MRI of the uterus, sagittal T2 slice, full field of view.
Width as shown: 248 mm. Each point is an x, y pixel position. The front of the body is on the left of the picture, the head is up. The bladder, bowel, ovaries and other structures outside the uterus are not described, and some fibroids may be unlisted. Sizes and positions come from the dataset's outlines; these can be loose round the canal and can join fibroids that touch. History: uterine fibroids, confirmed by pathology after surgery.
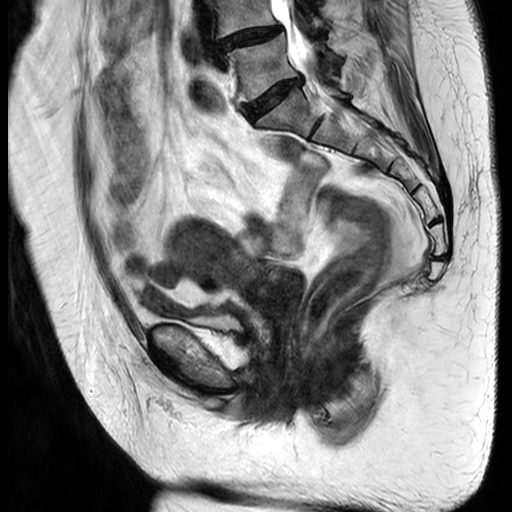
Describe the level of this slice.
Level: through the myometrium beside the endometrial canal.
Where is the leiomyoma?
(208, 285).
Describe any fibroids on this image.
There is a 10 x 6 mm intramural/subserosal leiomyoma at (208, 285). It bulges the serosal contour.